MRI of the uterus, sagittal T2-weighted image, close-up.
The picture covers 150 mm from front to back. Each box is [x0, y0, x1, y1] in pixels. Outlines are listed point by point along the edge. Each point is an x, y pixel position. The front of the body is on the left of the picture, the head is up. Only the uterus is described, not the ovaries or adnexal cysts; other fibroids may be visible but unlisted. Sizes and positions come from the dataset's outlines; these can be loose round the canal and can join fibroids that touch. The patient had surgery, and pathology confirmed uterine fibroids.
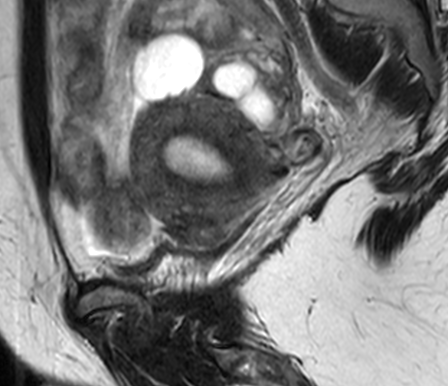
The slice passes through the body of the uterus and its endometrium.
Uterus: outline 185,94 212,95 235,107 274,144 287,172 225,218 176,225 150,206 136,183 131,127 149,103.
The endometrial canal lies at outline 185,136 199,137 218,146 232,164 234,173 225,180 208,183 172,173 163,162 162,150 172,139.